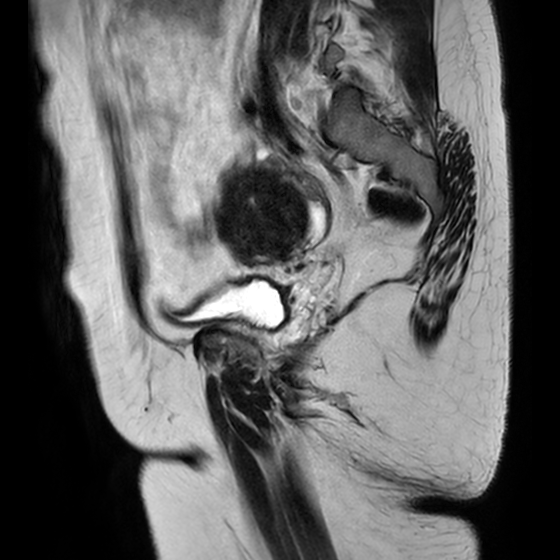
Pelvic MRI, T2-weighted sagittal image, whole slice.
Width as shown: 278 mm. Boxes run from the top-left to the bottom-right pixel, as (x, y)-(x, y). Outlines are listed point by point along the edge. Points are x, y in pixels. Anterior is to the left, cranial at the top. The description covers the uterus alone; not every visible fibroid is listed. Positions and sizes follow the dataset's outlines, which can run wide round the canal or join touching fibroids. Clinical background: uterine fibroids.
The slice passes through the edge of the endometrial canal.
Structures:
- Whole uterus: box (214, 169)-(311, 265)
- Endometrium: box (250, 197)-(253, 201)